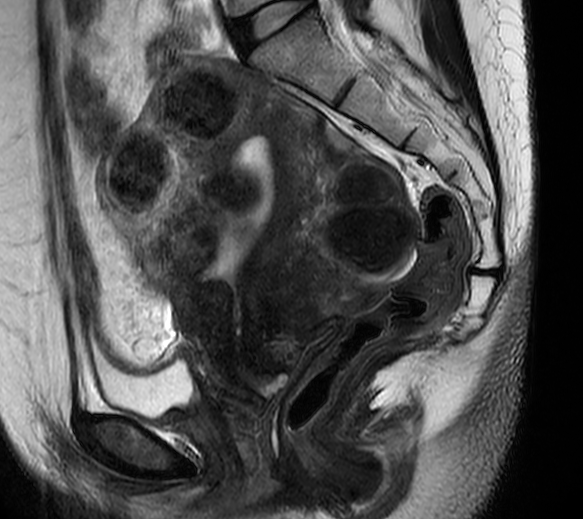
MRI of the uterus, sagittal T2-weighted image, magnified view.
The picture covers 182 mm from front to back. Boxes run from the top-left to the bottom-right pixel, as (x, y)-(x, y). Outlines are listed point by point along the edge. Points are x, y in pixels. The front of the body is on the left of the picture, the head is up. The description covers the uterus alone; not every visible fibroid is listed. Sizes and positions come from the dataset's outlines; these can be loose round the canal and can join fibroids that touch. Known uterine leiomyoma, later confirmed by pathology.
Findings: This image runs along the endocervical canal and up the endometrial canal. The uterus is 114 x 99 mm on this image, myomas included. Six myomas are recorded on this image. Myoma 1: 27 x 21 mm, intramural, in the posterior uterine body, T2 hypointense to the myometrium. Myoma 2: 24 x 21 mm, intramural, at the anterior fundus, T2 hypointense to the myometrium. Myoma 3: 26 x 18 mm, intramural, in the anterior uterine body, T2 hypointense to the myometrium. Myoma 4: 22 x 18 mm. Myoma 5: 21 x 15 mm, T2 hypointense to the myometrium. Myoma 6: 19 x 13 mm, intramural, in the posterior uterine body, T2 hypointense to the myometrium. There is a nabothian cyst of 10 mm.
Positions:
- Uterus: outline (183, 57) (230, 61) (269, 78) (399, 172) (423, 222) (417, 259) (379, 301) (359, 316) (319, 326) (300, 345) (278, 339) (269, 346) (286, 381) (259, 399) (257, 413) (210, 388) (193, 347) (176, 330) (171, 305) (108, 220) (93, 186) (111, 136) (142, 116) (160, 80)
- Endometrial and endocervical canal: outline (254, 133) (269, 141) (274, 195) (257, 244) (234, 273) (235, 332) (239, 371) (250, 377) (281, 371) (263, 395) (245, 386) (234, 366) (226, 283) (192, 280) (221, 253) (222, 225) (207, 198) (236, 215) (262, 203) (260, 179) (248, 168) (230, 169) (236, 147)
- Myoma 1: outline (363, 208) (401, 211) (409, 216) (412, 225) (406, 250) (394, 263) (378, 271) (358, 267) (327, 239) (330, 221) (337, 212)
- Myoma 2: outline (190, 72) (215, 76) (233, 95) (235, 114) (230, 127) (212, 138) (193, 139) (163, 118) (163, 95) (182, 75)
- Myoma 3: outline (139, 133) (159, 140) (167, 148) (169, 166) (167, 178) (152, 202) (141, 211) (130, 213) (115, 201) (109, 185) (111, 166) (122, 141)
- Myoma 4: outline (191, 205) (213, 210) (221, 225) (220, 253) (199, 273) (171, 262) (167, 248) (167, 229) (174, 215)
- Myoma 5: outline (236, 167) (248, 169) (262, 187) (260, 205) (237, 214) (214, 203) (201, 193) (199, 186) (202, 178)
- Myoma 6: outline (349, 165) (364, 165) (384, 171) (396, 186) (395, 194) (388, 200) (373, 203) (340, 202) (337, 181)
- Nabothian cyst: box (262, 374)-(286, 396)
Impression: Multiple uterine myomas, the largest 27 x 21 mm in this plane.